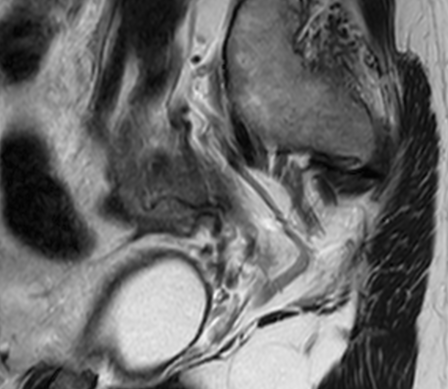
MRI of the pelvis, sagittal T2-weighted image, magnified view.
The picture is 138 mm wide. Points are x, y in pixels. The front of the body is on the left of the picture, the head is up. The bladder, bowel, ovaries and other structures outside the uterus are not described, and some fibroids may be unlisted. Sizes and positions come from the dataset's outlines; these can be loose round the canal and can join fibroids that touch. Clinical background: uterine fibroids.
Level: through the lateral part of the uterus.
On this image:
- Myometrium: (183, 194)